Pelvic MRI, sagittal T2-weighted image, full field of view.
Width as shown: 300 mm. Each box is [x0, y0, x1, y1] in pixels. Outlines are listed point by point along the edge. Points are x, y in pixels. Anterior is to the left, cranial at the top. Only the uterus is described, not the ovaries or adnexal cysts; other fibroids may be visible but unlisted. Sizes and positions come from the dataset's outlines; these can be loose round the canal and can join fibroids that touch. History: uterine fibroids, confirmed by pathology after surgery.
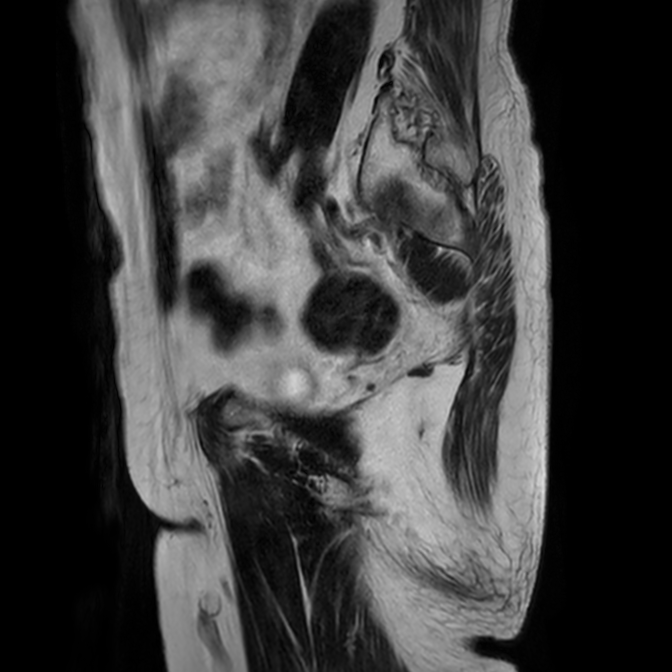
The slice passes through a fibroid, away from the endometrium. A 4.4 x 4.1 cm fibroid is seen. It is T2 hypointense to the myometrium.
Structures:
- Fibroid: outline 338,269 365,272 386,286 396,298 395,332 375,353 321,352 302,324 305,305 318,280 327,271